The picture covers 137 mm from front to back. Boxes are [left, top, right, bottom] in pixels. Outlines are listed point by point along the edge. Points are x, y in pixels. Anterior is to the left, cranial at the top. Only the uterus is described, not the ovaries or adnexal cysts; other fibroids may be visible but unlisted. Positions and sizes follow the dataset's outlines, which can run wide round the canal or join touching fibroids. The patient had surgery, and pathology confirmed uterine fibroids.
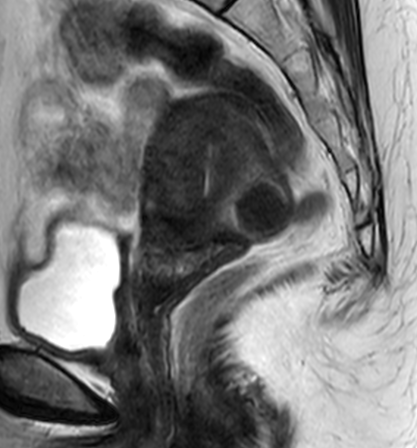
MRI of the female pelvis, sagittal T2 slice, cropped.
The plane lies through the myometrium, at the margin of the endometrial canal. There is a 20 x 16 mm intramural/subserosal fibroid in the posterior uterine body. It is hypointense to the myometrium on T2.
The uterus with any fibroids lies at box [138, 88, 293, 249].
The endometrial canal lies at outline 210,144 209,185 207,187 207,193 204,196 204,184 206,182 206,174 209,162 209,146.
The fibroid is seen at box [238, 184, 287, 234].